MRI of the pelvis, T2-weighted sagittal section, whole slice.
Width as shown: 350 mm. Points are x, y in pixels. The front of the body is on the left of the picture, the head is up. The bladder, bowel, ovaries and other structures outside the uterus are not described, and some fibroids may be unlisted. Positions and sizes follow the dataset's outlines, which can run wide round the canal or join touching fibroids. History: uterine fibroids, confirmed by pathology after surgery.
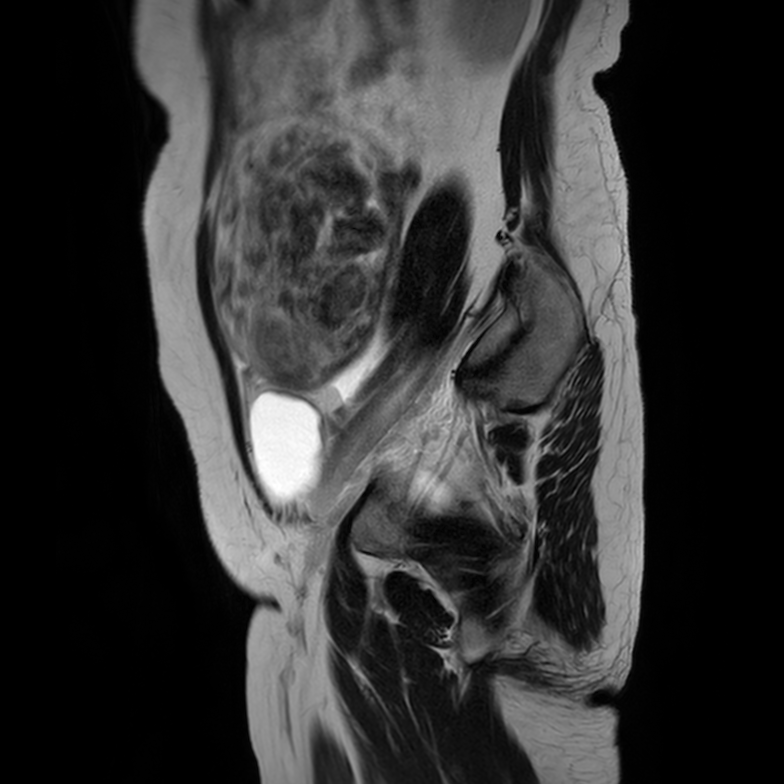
The slice passes through a fibroid, away from the endometrium. A 124 x 88 mm myoma is seen. It is heterogeneous on T2, with areas of lower and higher signal.
The myoma is seen at (308, 209).